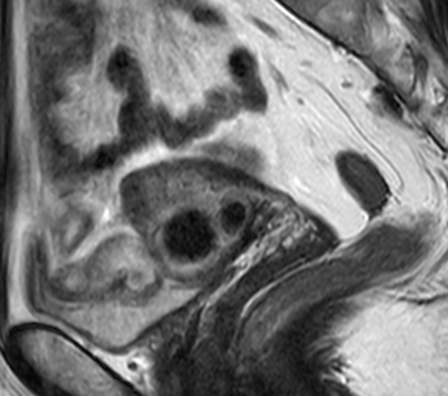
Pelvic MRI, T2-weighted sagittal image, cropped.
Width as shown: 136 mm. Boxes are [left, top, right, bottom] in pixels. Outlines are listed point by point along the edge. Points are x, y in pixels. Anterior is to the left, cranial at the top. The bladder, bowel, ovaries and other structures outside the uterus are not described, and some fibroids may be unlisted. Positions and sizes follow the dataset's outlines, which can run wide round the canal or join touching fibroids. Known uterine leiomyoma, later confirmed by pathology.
The plane lies through the lateral part of the uterus, away from the endometrium. Two myomas are recorded on this image. Myoma 1: 1.9 x 1.7 cm. Myoma 2: 1.1 x 0.7 cm, intramural. Both are hypointense to the myometrium on T2.
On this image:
- Uterus: box [123, 158, 290, 282]
- Myoma 1: box [163, 206, 216, 264]
- Myoma 2: box [222, 203, 244, 234]